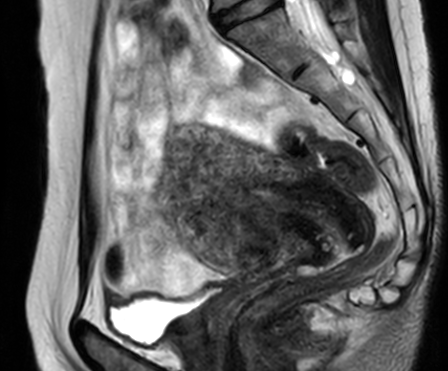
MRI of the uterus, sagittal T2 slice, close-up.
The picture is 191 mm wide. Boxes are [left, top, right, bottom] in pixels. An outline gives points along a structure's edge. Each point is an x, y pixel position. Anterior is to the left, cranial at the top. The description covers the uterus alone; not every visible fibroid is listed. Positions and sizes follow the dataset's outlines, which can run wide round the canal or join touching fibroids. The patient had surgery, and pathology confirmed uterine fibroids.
Findings: The plane lies along the endocervical canal and up the endometrial canal. The uterus lies anteverted. There is a 39 x 26 mm intramural myoma in the anterior body. It has heterogeneous T2 signal. There are nabothian cysts, up to 4 mm.
Structures:
- Whole uterus: box [150, 125, 368, 273]
- Endometrial and endocervical canal: outline 254,190 271,191 287,200 316,205 327,211 336,217 339,227 349,246 349,251 340,254 333,239 313,220 295,212 278,210
- Myoma: box [180, 203, 268, 266]
- Nabothian cyst 1: box [322, 243, 328, 251]
- Nabothian cyst 2: box [327, 236, 331, 240]
Impression: Intramural uterine myoma, 39 x 26 mm in this plane.